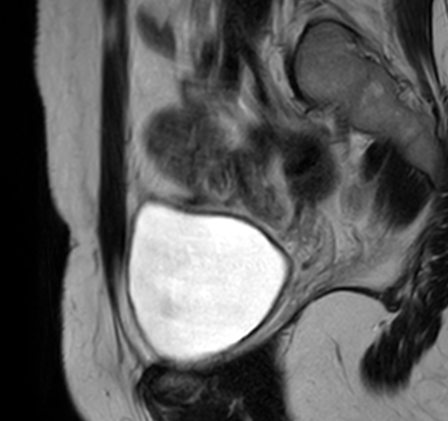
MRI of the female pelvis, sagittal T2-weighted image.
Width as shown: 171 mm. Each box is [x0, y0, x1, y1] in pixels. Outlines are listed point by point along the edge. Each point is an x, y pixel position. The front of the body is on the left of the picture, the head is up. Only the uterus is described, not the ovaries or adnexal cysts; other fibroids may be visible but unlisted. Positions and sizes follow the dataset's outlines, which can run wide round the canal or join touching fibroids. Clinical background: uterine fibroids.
The plane lies through the lateral part of the uterus, away from the endometrium.
The uterus with any fibroids occupies outline 166,108 186,108 222,133 233,170 230,203 207,198 156,168 143,147 143,124 153,111.